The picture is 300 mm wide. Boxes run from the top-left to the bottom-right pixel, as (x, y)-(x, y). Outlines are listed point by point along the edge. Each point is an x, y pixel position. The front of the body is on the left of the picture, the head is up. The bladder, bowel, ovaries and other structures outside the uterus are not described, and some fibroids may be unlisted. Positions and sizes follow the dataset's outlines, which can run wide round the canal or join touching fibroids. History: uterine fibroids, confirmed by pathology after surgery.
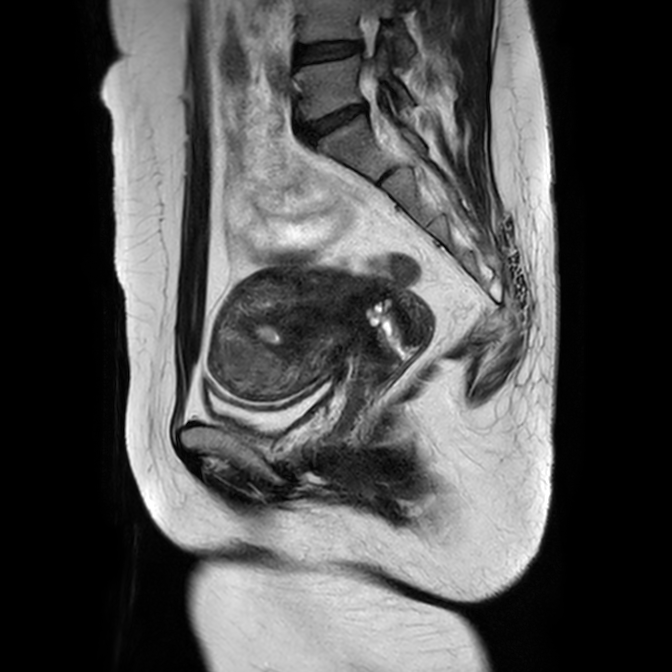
MRI of the pelvis, T2-weighted sagittal section, whole slice.
Findings: This image runs through the endometrial and endocervical canals. The uterus is anteverted. This slice shows at least two leiomyomas. Leiomyoma 1: 3.4 x 2.1 cm, at the anterior fundus, intermediate T2 signal. Leiomyoma 2: 2.7 x 1.8 cm, intramural, high in the posterior body, near the fundus, heterogeneous T2 signal. There are nabothian cysts, up to 1.4 cm.
Structures:
- Uterus: box (209, 266)-(434, 401)
- Endocervical canal: outline (382, 311) (389, 315) (393, 329) (399, 337) (400, 347) (410, 350) (408, 358) (402, 360) (389, 345) (387, 334) (389, 335) (391, 333) (391, 327) (388, 321) (386, 320) (383, 324) (382, 320) (379, 319) (378, 314)
- Endometrium: box (255, 327)-(280, 343)
- Leiomyoma 1: box (219, 323)-(280, 386)
- Leiomyoma 2: box (238, 275)-(297, 316)
- Nabothian cyst 1: outline (385, 300) (389, 300) (389, 306) (385, 307) (385, 312) (382, 310) (378, 313) (375, 313) (379, 320) (378, 324) (370, 324) (370, 318) (367, 316) (368, 309) (375, 313) (375, 305) (377, 305) (380, 301) (381, 305) (384, 307)
- Nabothian cyst 2: box (383, 321)-(390, 334)
- Nabothian cyst 3: box (405, 346)-(408, 348)
Impression: Uterine leiomyomas; the largest on this image measures 3.4 x 2.1 cm.